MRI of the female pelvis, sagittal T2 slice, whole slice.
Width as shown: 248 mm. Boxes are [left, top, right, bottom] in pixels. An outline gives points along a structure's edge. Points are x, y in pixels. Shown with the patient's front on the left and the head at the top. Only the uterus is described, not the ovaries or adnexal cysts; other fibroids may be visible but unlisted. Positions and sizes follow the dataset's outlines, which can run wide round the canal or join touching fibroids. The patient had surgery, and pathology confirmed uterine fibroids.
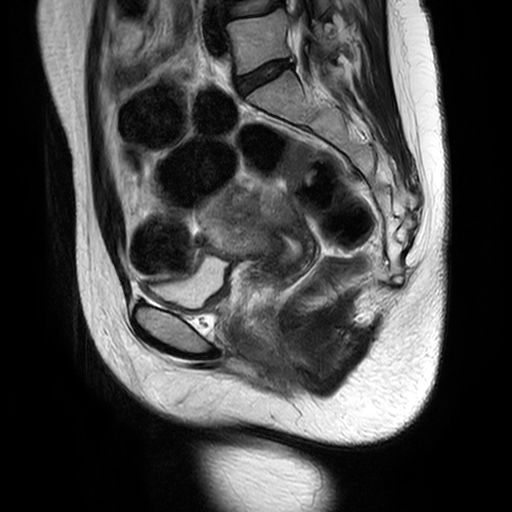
Findings: This image runs through the endocervical canal and the edge of the endometrial canal. A subserosal fibroid off the anterior fundus measures 8 x 6 mm. More than half of it projects beyond the myometrium.
On this image:
- Uterus with any fibroids: box [194, 174, 316, 277]
- Endocervical canal: box [278, 232, 301, 264]
- Endometrial canal: box [235, 213, 245, 216]
- Fibroid: box [194, 233, 206, 245]
Impression: Subserosal uterine fibroid, 8 x 6 mm in this plane.